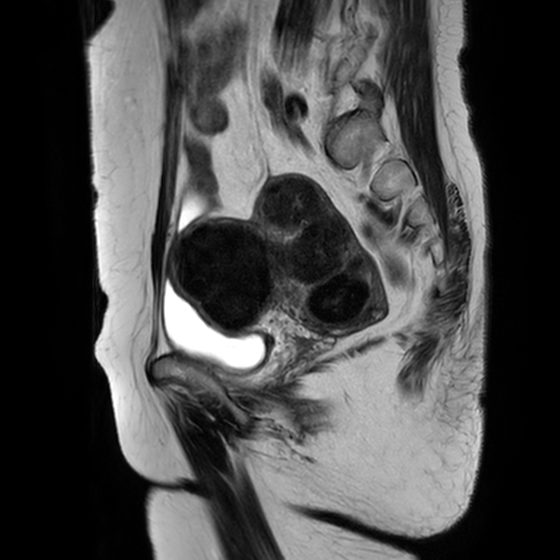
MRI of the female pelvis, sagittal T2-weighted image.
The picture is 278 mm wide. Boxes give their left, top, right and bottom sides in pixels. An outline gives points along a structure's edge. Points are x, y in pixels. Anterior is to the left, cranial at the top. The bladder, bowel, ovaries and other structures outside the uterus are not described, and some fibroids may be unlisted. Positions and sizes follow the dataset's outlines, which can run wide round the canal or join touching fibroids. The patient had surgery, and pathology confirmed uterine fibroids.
This image runs through the lateral part of the uterus. At least four fibroids are seen. Fibroid 1: 5.6 x 4.8 cm, intramural/subserosal. Fibroid 2: 3.8 x 2.9 cm, intramural. Fibroid 3: 3.6 x 2.5 cm, intramural. Fibroid 4: 3.0 x 2.6 cm, intramural. All are T2 hypointense to the myometrium.
Uterus with any fibroids: box left=167, top=172, right=387, bottom=336.
Fibroid 1 occupies box left=175, top=224, right=274, bottom=332.
Fibroid 2 is seen at box left=307, top=257, right=371, bottom=324.
Fibroid 3 occupies box left=290, top=220, right=347, bottom=282.
Fibroid 4: box left=264, top=180, right=320, bottom=228.